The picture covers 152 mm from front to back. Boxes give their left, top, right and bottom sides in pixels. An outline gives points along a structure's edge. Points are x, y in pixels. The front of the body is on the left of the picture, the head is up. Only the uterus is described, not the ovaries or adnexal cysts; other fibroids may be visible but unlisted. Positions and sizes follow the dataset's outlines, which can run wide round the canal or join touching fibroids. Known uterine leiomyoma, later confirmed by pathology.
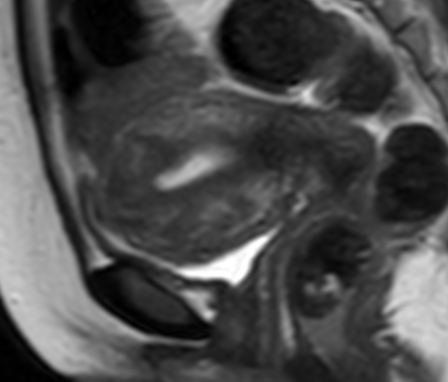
MRI of the pelvis, sagittal T2 slice, close-up.
Level: through the endometrial canal.
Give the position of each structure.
The uterus occupies outline (212, 92) (241, 92) (352, 118) (372, 136) (374, 156) (334, 194) (276, 227) (216, 258) (174, 263) (110, 232) (101, 187) (116, 136) (132, 118) (167, 98).
The endometrium lies at outline (196, 150) (236, 150) (238, 154) (232, 161) (178, 185) (163, 190) (154, 187) (152, 178) (156, 174).